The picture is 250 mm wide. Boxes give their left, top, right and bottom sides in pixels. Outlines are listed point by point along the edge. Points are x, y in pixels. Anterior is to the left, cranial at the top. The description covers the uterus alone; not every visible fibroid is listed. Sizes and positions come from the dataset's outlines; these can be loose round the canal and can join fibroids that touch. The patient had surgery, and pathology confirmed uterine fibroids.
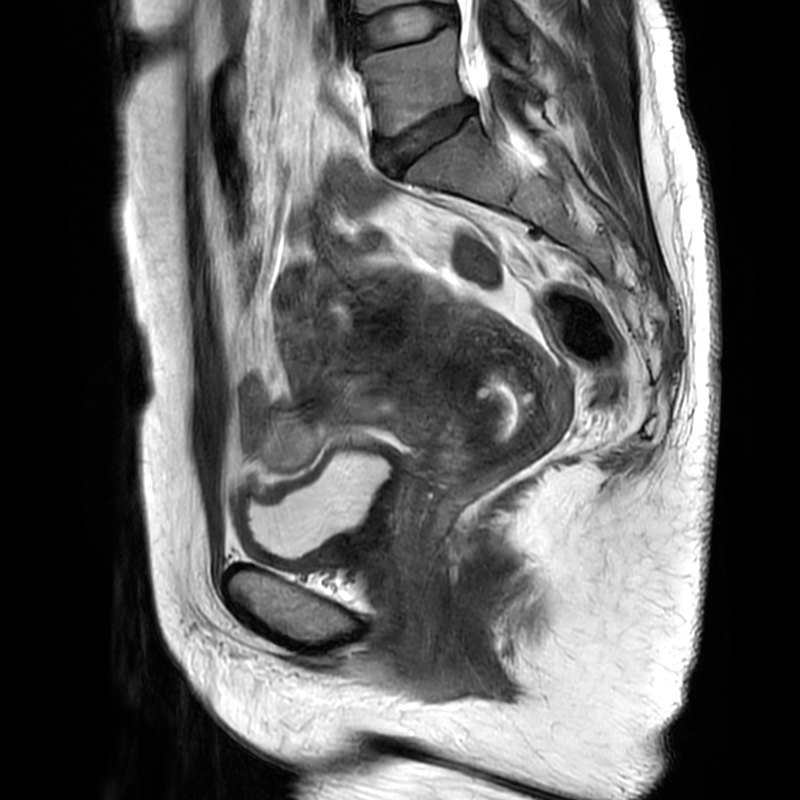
Pelvic MRI, sagittal T2 slice.
The plane lies through the endocervical canal and the edge of the endometrial canal. Four myomas are recorded on this image. Myoma 1 at (384, 330): 17 x 14 mm, intramural, in the posterior uterine body, T2 hypointense to the myometrium. Myoma 2 at (292, 290): 17 x 13 mm, intramural/subserosal, in the fundus, T2 isointense to the myometrium. Myoma 3 at (315, 401): 14 x 14 mm, in the anterior uterine body, T2 hypointense to the myometrium. Myoma 4 at (420, 424): 13 x 10 mm, intramural, low in the anterior body, near the isthmus. There are nabothian cysts, up to 4 mm.